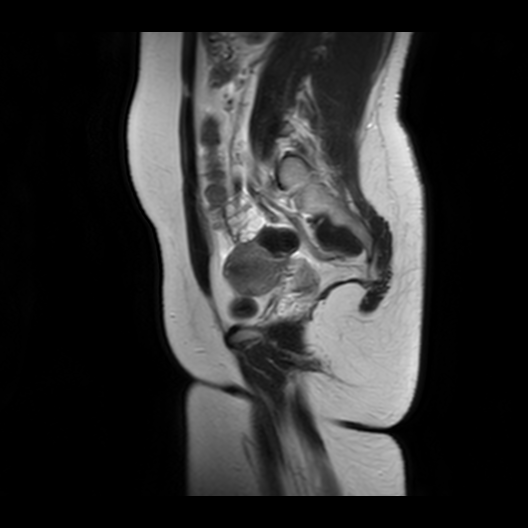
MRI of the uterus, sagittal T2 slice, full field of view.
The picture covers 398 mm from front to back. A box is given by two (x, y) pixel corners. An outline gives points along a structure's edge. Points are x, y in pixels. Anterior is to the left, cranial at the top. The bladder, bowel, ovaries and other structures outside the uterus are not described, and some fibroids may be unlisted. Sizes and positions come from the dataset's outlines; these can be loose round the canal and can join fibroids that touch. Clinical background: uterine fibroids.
Findings: This image runs through the lateral part of the uterus. This slice shows at least two fibroids. Fibroid 1 at (275, 240): 3.4 x 2.1 cm, T2 hypointense to the myometrium. Fibroid 2 at (241, 308): 2.5 x 1.8 cm, subserosal.
Impression: Multiple uterine fibroids, the largest 3.4 x 2.1 cm in this plane.